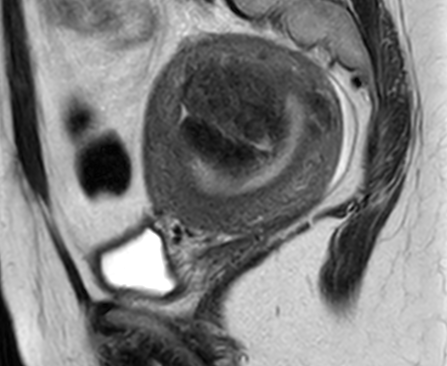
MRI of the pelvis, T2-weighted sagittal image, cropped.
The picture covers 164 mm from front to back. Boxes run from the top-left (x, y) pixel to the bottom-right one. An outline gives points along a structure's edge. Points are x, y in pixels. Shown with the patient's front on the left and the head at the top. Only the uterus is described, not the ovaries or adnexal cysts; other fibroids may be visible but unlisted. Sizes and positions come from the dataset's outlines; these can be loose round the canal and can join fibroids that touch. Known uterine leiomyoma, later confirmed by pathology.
The plane lies through the endometrial canal. There is a 46 x 42 mm submucosal fibroid. It is T2 hypointense to the myometrium.